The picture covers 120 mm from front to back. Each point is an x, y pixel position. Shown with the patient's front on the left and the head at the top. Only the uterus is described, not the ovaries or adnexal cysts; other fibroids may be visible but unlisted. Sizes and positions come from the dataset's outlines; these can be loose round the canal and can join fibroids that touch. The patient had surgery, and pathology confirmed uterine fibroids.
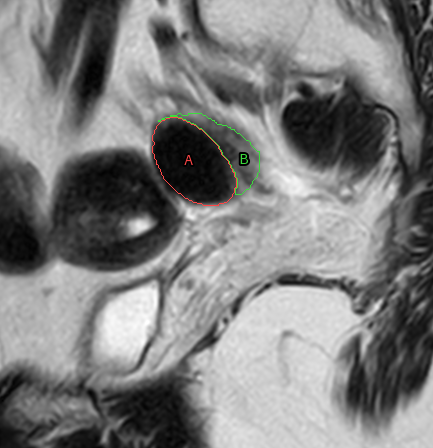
Pelvic MRI, T2-weighted sagittal section, with lettered outlines.
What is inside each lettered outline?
A: fibroid
B: myometrium
The plane lies through the lateral part of the uterus, away from the endometrium. A 29 x 18 mm fibroid is seen at (190, 162). On T2 it is hypointense relative to the myometrium.